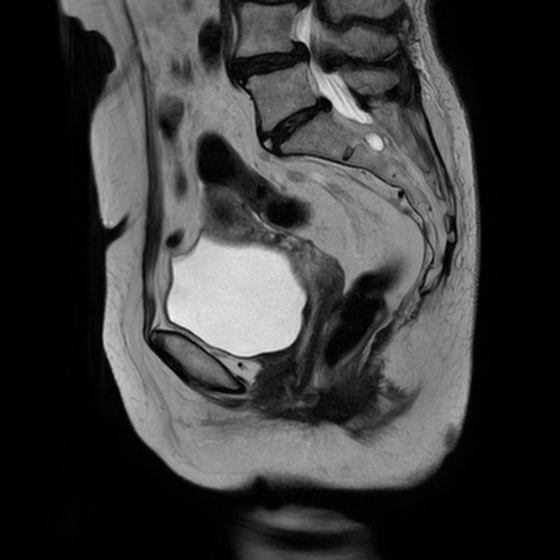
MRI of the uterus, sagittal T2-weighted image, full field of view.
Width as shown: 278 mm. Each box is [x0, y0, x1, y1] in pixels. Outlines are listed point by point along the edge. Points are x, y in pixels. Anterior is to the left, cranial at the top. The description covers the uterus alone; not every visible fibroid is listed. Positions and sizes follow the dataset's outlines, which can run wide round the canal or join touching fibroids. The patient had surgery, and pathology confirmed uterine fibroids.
The plane lies through the lateral part of the uterus. There is a 14 x 11 mm myoma. It is T2 hypointense to the myometrium.
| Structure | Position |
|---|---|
| uterus with any fibroids (part 1) | box [199, 183, 279, 243] |
| uterus with any fibroids (part 2) | box [312, 258, 339, 298] |
| myoma | box [211, 198, 237, 222] |